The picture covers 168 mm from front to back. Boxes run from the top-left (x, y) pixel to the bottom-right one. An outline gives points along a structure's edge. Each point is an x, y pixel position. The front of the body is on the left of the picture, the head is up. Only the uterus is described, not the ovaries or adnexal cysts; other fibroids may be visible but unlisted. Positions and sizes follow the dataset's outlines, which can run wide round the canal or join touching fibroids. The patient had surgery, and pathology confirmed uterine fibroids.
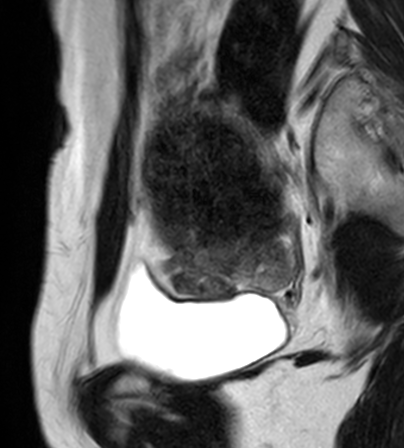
Pelvic MRI, T2-weighted sagittal image.
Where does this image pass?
Level: through the lateral part of the uterus, away from the endometrium.
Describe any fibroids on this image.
A 6.1 x 5.2 cm intramural/subserosal myoma is seen. It bulges the serosal contour. This slice cuts it off-center. It is hypointense to the myometrium on T2.
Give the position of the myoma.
Box (142, 108) to (270, 243).